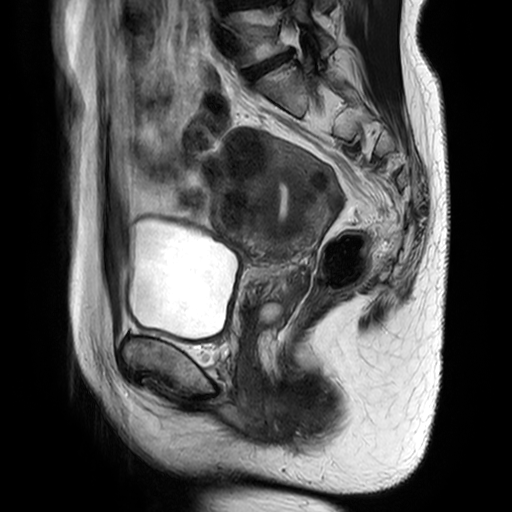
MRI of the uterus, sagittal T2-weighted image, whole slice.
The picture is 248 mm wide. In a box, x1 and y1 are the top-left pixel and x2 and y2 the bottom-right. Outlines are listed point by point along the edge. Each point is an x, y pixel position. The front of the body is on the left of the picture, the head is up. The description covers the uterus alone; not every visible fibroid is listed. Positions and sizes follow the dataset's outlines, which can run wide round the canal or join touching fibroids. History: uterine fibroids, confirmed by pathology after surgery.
Findings: The slice passes through the body of the uterus and its endometrium. Four leiomyomas are recorded on this image. Leiomyoma 1: 3.6 x 2.5 cm, intramural/subserosal, in the anterior fundus, T2 hypointense to the myometrium. Leiomyoma 2: 2.1 x 1.3 cm, intramural, in the anterior uterine body, T2 hypointense to the myometrium. Leiomyoma 3: 1.0 x 0.9 cm, intramural, at the posterior fundus, T2 hypointense to the myometrium. Leiomyoma 4: 9 x 7 mm, intramural/subserosal, high in the posterior body, near the fundus. There is a nabothian cyst of 1.3 cm.
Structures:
- Whole uterus (part 1): outline 239,126 290,144 327,164 335,175 342,202 311,252 283,262 256,263 213,224 211,192 202,166 225,134
- Whole uterus (part 2): outline 289,269 304,270 303,295 279,323 261,327 249,322 241,313 244,287 254,278
- Endometrium: box x1=279 y1=183 x2=288 y2=219
- Leiomyoma 1: outline 239,126 250,126 262,134 268,145 266,161 251,174 234,176 226,173 219,187 210,187 202,176 203,163 208,156 218,157 222,138 229,130
- Leiomyoma 2: outline 232,190 242,190 249,199 243,213 242,223 236,230 226,228 222,218 222,200
- Leiomyoma 3: box x1=312 y1=172 x2=329 y2=191
- Leiomyoma 4: box x1=330 y1=192 x2=342 y2=209
- Nabothian cyst: outline 268,302 276,303 282,308 282,313 271,322 265,322 257,316 259,307
Impression: Multiple uterine leiomyomas, the largest 3.6 x 2.5 cm in this plane.